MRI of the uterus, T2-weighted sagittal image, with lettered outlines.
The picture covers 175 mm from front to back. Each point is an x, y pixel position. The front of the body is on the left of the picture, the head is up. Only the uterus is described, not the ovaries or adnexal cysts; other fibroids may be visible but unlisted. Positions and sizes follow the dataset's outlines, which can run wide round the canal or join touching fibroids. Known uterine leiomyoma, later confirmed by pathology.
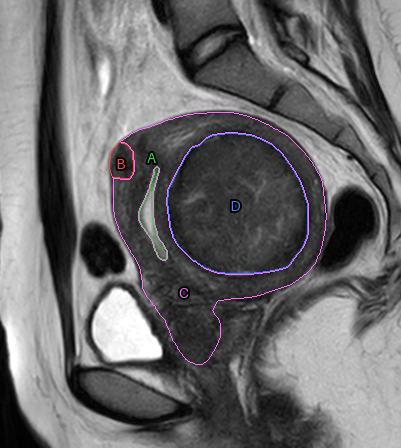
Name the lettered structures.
A: endometrium
B: fibroid 2
C: myometrium
D: fibroid 1
The plane lies through the endometrial canal. At least two fibroids are seen. Fibroid 1 at (236, 206): 67 x 60 mm, intramural, in the posterior body, T2 isointense to the myometrium. Fibroid 2 at (121, 164): 17 x 12 mm, intramural/subserosal, at the anterior fundus.